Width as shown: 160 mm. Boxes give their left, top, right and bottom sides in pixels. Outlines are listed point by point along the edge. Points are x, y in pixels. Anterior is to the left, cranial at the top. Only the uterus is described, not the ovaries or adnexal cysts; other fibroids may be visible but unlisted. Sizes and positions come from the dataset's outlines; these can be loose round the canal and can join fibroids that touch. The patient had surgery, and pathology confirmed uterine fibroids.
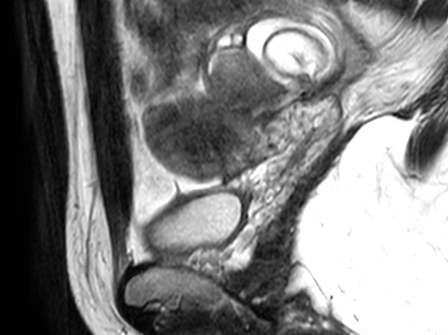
MRI of the uterus, sagittal T2-weighted image.
The plane lies through the lateral part of the uterus.
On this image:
- Uterus: outline (184, 98) (198, 98) (255, 119) (260, 127) (257, 157) (202, 179) (178, 175) (160, 163) (145, 140) (145, 113)